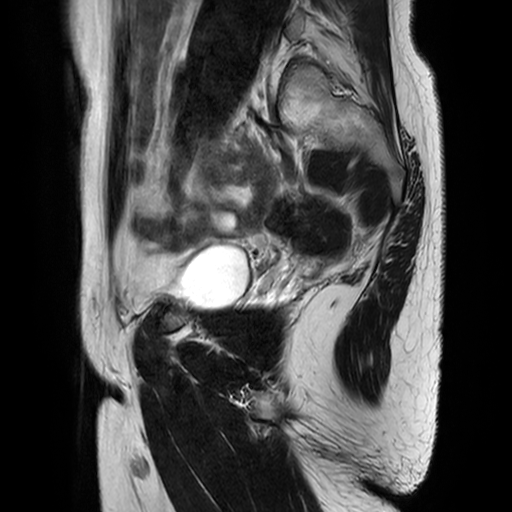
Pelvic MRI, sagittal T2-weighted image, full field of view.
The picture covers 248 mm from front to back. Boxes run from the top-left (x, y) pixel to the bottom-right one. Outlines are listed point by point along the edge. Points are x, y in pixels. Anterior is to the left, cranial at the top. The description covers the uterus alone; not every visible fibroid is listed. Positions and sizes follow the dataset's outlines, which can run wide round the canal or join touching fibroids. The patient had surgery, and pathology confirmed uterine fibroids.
Level: through fibroid tissue at the edge of the uterus. A 4.3 x 3.0 cm fibroid is seen. On T2 it is hypointense relative to the myometrium.
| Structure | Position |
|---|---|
| fibroid | box (264, 192) to (349, 256) |